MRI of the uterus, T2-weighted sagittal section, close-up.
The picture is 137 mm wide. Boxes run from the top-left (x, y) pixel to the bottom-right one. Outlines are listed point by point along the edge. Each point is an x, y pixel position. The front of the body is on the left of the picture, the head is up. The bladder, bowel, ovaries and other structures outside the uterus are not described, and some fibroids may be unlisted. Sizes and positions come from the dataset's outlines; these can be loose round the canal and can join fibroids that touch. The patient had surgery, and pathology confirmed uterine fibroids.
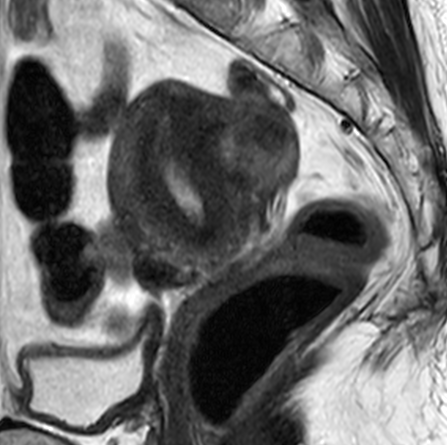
The slice passes through the endometrial canal. This slice shows at least two fibroids. Fibroid 1 at (263, 145): 2.9 x 2.3 cm, intramural/subserosal, in the posterior body, heterogeneous T2 signal. Fibroid 2 at (153, 273): 1.6 x 1.0 cm, at the anterior isthmus, T2 hypointense to the myometrium. Fibroid 1 lies 13 mm from the endometrium. The endometrium is about 6 mm thick on this image.